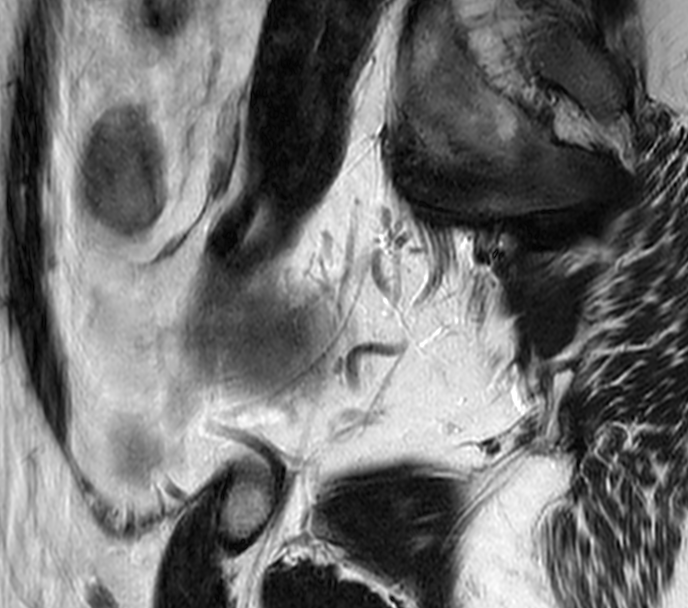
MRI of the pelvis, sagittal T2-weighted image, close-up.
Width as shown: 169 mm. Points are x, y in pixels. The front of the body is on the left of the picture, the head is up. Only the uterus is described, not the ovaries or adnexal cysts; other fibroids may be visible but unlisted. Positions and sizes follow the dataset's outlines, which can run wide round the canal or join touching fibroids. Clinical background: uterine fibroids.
Level: through a fibroid, away from the endometrium. There is a 4.2 x 3.1 cm fibroid. It is heterogeneous on T2, with areas of lower and higher signal.